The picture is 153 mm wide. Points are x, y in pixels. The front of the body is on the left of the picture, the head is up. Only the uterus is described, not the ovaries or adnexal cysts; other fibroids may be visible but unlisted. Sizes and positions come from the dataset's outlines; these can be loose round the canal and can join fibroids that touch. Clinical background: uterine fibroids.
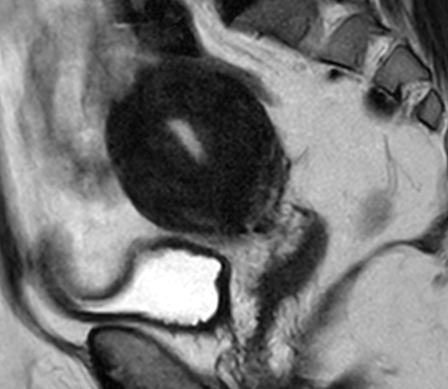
MRI of the female pelvis, T2-weighted sagittal section.
This image runs through the endometrial canal.
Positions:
- Myometrium: (234, 191)
- Endometrium: (179, 125)